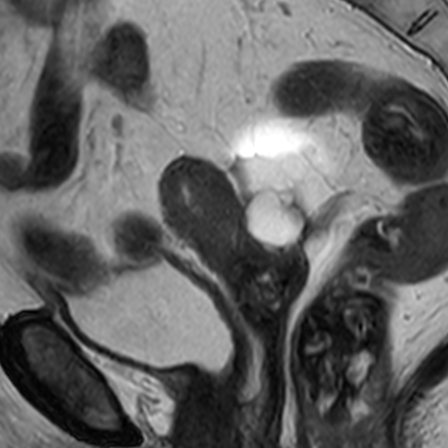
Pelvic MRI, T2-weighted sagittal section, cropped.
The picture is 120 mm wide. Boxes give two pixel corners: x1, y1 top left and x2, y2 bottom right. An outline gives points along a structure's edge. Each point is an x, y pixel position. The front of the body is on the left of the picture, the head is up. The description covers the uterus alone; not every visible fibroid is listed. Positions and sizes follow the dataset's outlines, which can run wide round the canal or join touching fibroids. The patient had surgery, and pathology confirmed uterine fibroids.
Level: through the myometrium, at the margin of the endometrial canal. A myoma at (199, 172) measures 3 x 3 mm.